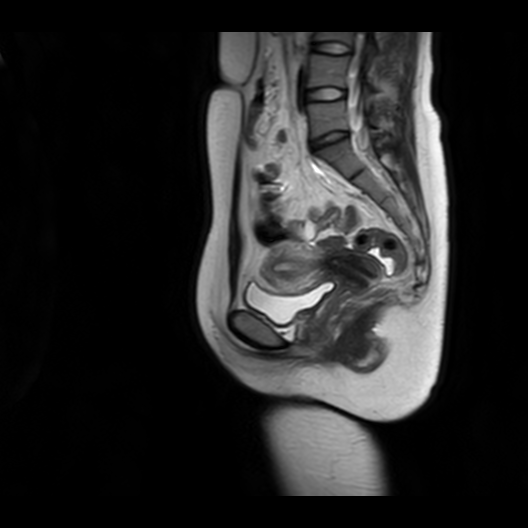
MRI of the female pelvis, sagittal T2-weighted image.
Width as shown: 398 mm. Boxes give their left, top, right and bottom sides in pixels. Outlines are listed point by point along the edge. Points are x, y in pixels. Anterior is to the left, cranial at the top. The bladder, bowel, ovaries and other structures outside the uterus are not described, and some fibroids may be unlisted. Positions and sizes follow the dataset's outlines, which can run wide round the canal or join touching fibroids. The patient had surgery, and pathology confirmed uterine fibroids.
The plane lies through the endometrial and endocervical canals. The uterus is anteverted. The uterus is 9.3 x 3.5 cm on this image. Endometrial thickness is about 5 mm here.
[{"name": "uterus with any fibroids", "at": "box left=259, top=247, right=381, bottom=293"}, {"name": "endometrial canal", "at": "box left=273, top=260, right=311, bottom=271"}, {"name": "endocervical canal", "at": "outline (339, 261) (347, 266) (358, 271) (360, 273) (365, 274) (377, 281) (374, 285) (371, 287) (369, 285) (369, 282) (364, 277) (360, 276) (358, 274) (354, 273) (346, 268) (340, 267) (333, 262) (338, 262)"}]